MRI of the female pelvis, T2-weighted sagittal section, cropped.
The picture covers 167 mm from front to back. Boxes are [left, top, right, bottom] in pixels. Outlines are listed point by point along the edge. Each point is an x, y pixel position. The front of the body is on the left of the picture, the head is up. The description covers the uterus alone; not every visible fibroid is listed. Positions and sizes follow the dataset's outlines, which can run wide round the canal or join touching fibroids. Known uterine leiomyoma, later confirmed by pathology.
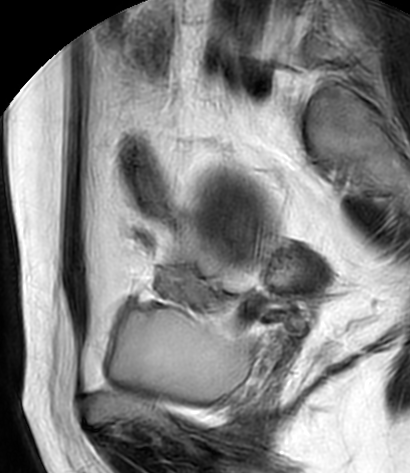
The slice passes through the lateral part of the uterus, away from the endometrium.
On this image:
- Uterus: box [193, 169, 275, 274]